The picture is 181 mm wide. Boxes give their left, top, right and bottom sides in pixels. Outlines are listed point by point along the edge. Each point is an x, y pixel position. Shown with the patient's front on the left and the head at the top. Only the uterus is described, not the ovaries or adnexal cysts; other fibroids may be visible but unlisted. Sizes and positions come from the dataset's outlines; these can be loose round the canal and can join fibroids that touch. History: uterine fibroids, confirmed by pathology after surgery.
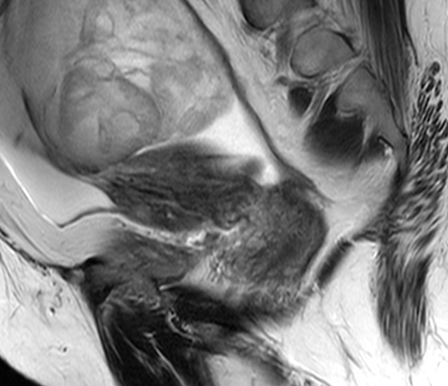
MRI of the uterus, sagittal T2-weighted image.
The plane lies through the lateral part of the uterus, away from the endometrium.
The uterus with any fibroids lies at outline (147, 161) (232, 169) (293, 193) (322, 213) (324, 237) (293, 275) (266, 282) (244, 277) (230, 260) (241, 226) (202, 223) (135, 201) (114, 187) (119, 165).